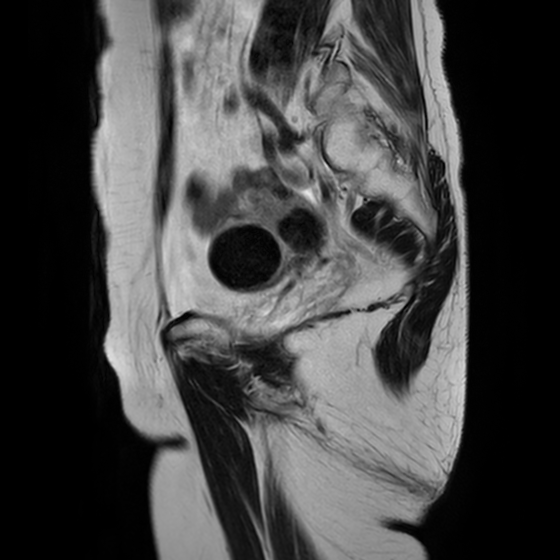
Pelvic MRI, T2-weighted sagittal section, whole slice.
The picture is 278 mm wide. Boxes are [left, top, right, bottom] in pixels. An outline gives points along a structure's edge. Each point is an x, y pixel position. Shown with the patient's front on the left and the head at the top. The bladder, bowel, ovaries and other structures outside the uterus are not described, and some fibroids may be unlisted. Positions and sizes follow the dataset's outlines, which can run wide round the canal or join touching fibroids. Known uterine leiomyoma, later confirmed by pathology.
Level: through the lateral part of the uterus. Three leiomyomas are recorded on this image. Leiomyoma 1: 37 x 34 mm, intramural/subserosal, T2 hypointense to the myometrium. Leiomyoma 2: 24 x 22 mm, intramural, T2 hypointense to the myometrium. Leiomyoma 3: 8 x 6 mm, intramural/subserosal. Leiomyoma 1 bulges the serosal contour.
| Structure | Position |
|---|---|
| uterus with any fibroids | box [209, 186, 327, 289] |
| leiomyoma 1 | box [209, 226, 282, 289] |
| leiomyoma 2 | box [277, 209, 322, 254] |
| leiomyoma 3 | box [273, 186, 288, 196] |